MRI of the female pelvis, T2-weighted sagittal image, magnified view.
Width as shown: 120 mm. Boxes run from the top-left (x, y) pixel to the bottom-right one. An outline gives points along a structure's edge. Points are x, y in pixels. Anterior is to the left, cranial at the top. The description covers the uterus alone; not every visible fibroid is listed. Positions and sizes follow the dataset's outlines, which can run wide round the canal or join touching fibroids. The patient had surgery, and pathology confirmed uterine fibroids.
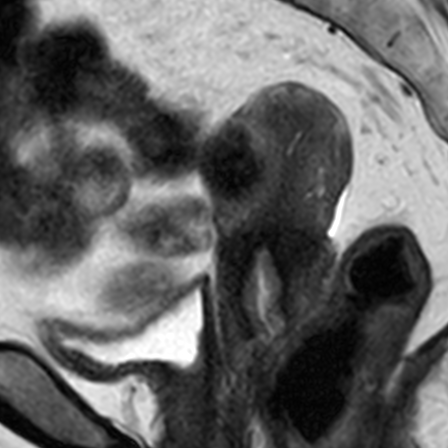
Findings: The slice passes through the endocervical canal and the edge of the endometrial canal. A 2.2 x 1.7 cm intramural/subserosal leiomyoma is seen. It has heterogeneous T2 signal.
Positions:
- Whole uterus: box (202, 83) to (351, 360)
- Endocervical canal: box (244, 250) to (282, 336)
- Endometrial canal: outline 299,132 300,132 300,136 291,147 291,150 287,156 287,149
- Leiomyoma: box (202, 120) to (264, 197)
Impression: Intramural/subserosal uterine leiomyoma, 2.2 x 1.7 cm in this plane.